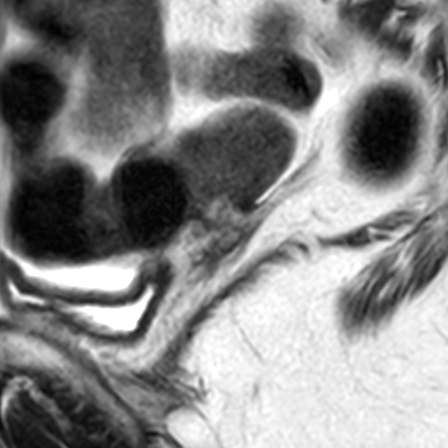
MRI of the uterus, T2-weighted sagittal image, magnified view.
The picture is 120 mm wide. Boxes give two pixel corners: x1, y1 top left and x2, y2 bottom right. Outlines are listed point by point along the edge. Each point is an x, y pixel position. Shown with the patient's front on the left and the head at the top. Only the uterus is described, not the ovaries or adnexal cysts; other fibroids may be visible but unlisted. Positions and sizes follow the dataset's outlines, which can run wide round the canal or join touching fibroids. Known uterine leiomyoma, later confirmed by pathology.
The slice passes through the lateral part of the uterus. An intramural/subserosal leiomyoma at (189, 139) measures 7 x 6 mm. It is larger on neighboring slices.